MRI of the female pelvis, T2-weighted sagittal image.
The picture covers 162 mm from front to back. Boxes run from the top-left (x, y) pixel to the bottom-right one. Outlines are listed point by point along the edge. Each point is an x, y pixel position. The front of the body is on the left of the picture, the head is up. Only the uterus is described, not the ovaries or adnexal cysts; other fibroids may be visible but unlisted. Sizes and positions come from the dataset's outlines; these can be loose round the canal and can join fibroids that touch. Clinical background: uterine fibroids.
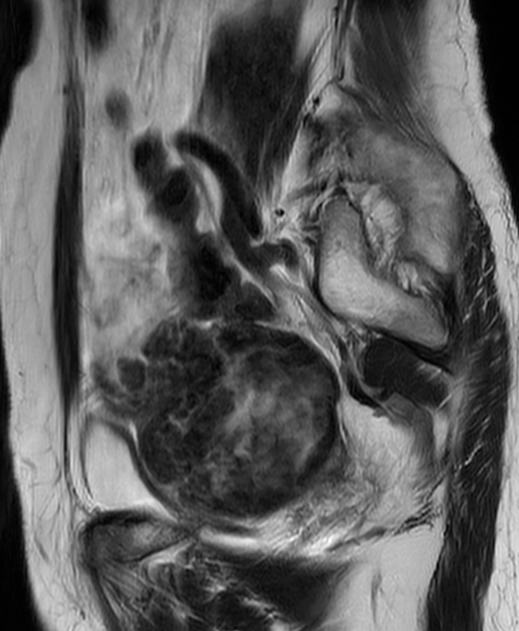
Level: through fibroid tissue at the edge of the uterus. A leiomyoma measures 7.7 x 6.3 cm. It is heterogeneous on T2, with areas of lower and higher signal.